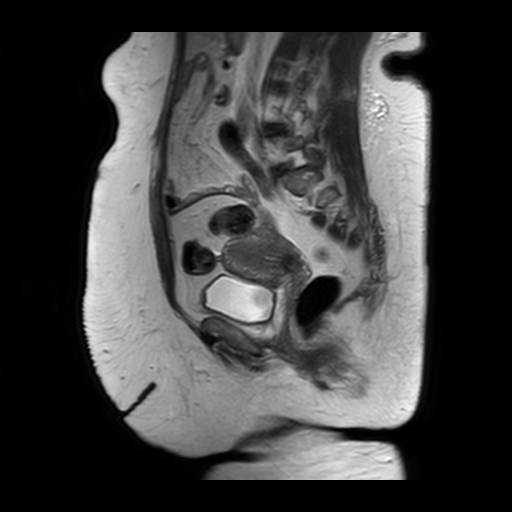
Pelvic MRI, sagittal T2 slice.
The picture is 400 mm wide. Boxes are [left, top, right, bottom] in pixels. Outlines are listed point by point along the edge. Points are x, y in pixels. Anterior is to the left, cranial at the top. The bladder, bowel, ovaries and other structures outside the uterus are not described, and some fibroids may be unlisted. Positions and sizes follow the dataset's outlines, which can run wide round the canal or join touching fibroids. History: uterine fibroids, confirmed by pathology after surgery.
Level: through the myometrium, at the margin of the endometrial canal. A fibroid measures 8 x 6 mm. There are nabothian cysts, up to 3 mm.
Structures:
- Uterus with any fibroids: box [221, 227, 310, 287]
- Endometrial canal: box [266, 257, 280, 260]
- Fibroid: box [271, 279, 278, 287]
- Nabothian cyst 1: box [303, 265, 305, 268]
- Nabothian cyst 2: box [307, 272, 309, 274]